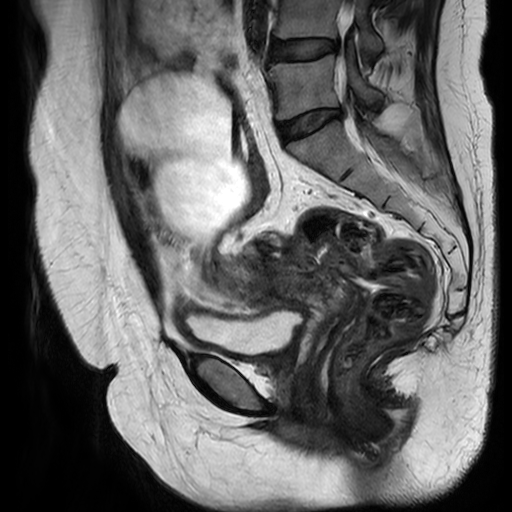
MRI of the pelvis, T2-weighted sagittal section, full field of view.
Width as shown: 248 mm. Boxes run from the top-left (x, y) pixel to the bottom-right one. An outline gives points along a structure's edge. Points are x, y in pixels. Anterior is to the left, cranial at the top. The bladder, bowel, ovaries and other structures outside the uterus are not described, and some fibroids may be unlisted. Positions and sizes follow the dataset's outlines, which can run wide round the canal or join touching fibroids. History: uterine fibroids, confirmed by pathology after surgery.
This image runs through the lateral part of the uterus.
[{"name": "whole uterus", "at": "outline 209,250 227,255 259,253 303,265 329,281 330,294 320,300 302,303 274,296 247,303 225,299 209,289 200,277 203,258"}]